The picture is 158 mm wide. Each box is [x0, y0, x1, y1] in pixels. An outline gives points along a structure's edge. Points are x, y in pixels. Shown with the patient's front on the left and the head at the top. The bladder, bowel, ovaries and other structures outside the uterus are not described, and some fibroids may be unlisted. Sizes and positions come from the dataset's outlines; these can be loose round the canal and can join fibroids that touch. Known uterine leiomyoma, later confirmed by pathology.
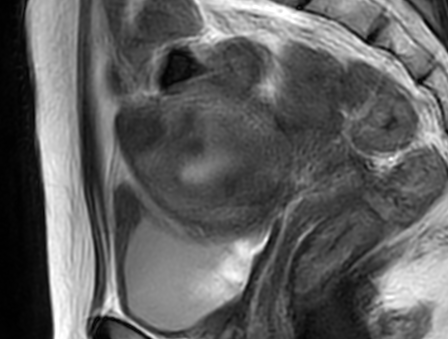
MRI of the uterus, T2-weighted sagittal section.
This image runs through the body of the uterus and its endometrium. Three fibroids are recorded on this image. Fibroid 1: 20 x 17 mm, intramural/subserosal, in the posterior fundus, T2 hypointense to the myometrium. Fibroid 2: 7 x 6 mm, high in the posterior body, near the fundus. Fibroid 3: 8 x 4 mm, intramural, high in the posterior body, near the fundus. Fibroid 1 bulges the serosal contour. The distance from fibroid 1 to the endometrium is 13 mm.
The whole uterus is seen at box [115, 81, 358, 224].
The endometrial canal is seen at box [181, 154, 231, 183].
Fibroid 1 is seen at box [115, 106, 168, 148].
Fibroid 2 lies at box [186, 138, 202, 153].
Fibroid 3: box [182, 111, 192, 132].